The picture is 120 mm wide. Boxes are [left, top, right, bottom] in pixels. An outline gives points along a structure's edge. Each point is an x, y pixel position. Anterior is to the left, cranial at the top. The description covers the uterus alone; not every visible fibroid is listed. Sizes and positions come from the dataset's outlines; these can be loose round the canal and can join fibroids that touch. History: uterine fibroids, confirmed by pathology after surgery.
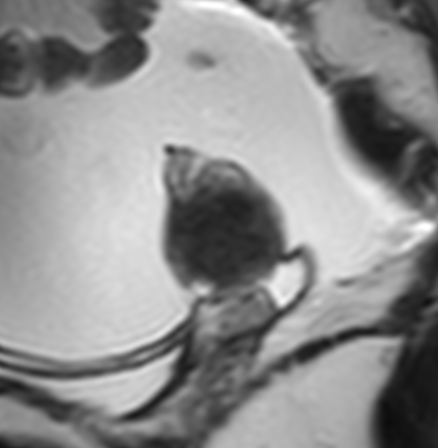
MRI of the female pelvis, T2-weighted sagittal section, cropped.
The slice passes through fibroid tissue at the edge of the uterus. There is a 3.4 x 3.0 cm fibroid. It is heterogeneous on T2, with areas of lower and higher signal.